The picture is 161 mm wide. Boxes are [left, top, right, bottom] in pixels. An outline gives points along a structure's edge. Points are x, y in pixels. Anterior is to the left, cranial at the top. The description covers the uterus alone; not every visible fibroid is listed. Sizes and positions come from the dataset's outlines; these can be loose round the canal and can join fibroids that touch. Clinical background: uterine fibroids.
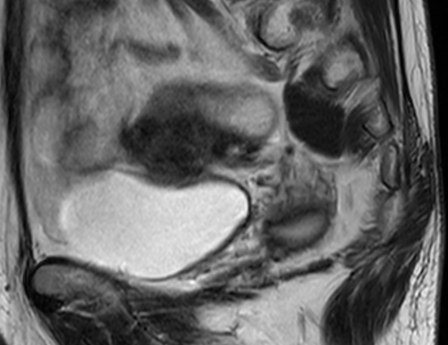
Pelvic MRI, sagittal T2-weighted image, cropped.
The plane lies through the lateral part of the uterus, away from the endometrium.
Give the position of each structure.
The whole uterus lies at outline 180,114 242,126 259,139 259,152 253,160 187,175 157,175 125,155 124,130 132,122.